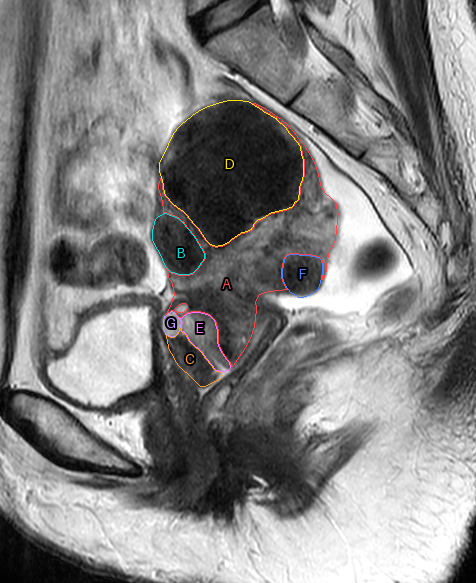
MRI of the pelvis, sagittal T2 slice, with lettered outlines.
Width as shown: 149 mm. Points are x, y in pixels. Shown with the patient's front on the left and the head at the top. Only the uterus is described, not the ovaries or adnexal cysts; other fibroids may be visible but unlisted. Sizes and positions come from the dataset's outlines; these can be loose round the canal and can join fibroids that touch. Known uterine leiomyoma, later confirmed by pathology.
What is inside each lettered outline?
A: myometrium and cervical stroma
B: fibroid 2
C: myometrium and cervical stroma
D: fibroid 1
E: endocervical canal
F: fibroid 3
G: nabothian cyst
The slice passes through the cervix and its canal but beside the endometrium. At least three fibroids are seen. Fibroid 1 at (230, 164): 47 x 45 mm, intramural/subserosal. Fibroid 2 at (181, 253): 21 x 13 mm, intramural/subserosal. Fibroid 3 at (302, 274): 15 x 14 mm, intramural/subserosal. All are T2 hypointense to the myometrium. At least two nabothian cysts are seen, the largest 8 mm.